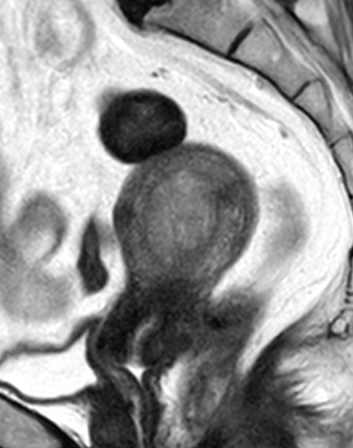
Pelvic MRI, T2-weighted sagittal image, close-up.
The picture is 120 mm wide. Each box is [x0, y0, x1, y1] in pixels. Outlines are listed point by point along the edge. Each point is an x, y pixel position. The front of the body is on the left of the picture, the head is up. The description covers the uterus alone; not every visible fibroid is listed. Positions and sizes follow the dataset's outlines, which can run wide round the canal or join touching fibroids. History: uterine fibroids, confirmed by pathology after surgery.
This image runs along the endocervical canal and up the endometrial canal. In this plane the uterus measures 8.2 x 4.9 cm, fibroids included. Two fibroids are recorded on this image. Fibroid 1 at (123, 213): 8 x 8 mm, intramural/subserosal, in the anterior body. Fibroid 2 at (224, 196): 8 x 6 mm, high in the posterior body, near the fundus. Fibroid 1 lies mostly within the myometrium and has a subserosal part.